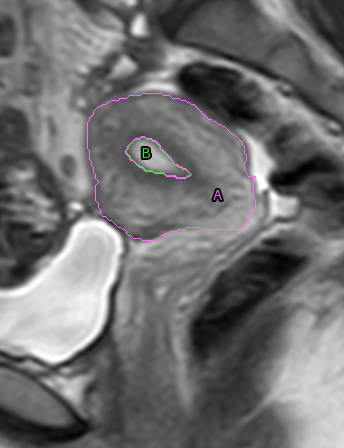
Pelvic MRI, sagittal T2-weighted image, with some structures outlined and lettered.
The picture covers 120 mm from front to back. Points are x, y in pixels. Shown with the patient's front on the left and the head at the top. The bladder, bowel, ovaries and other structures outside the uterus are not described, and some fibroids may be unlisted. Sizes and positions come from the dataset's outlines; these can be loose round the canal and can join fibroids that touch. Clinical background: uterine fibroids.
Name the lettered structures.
A: myometrium
B: endometrium
The plane lies through the body of the uterus and its endometrium.